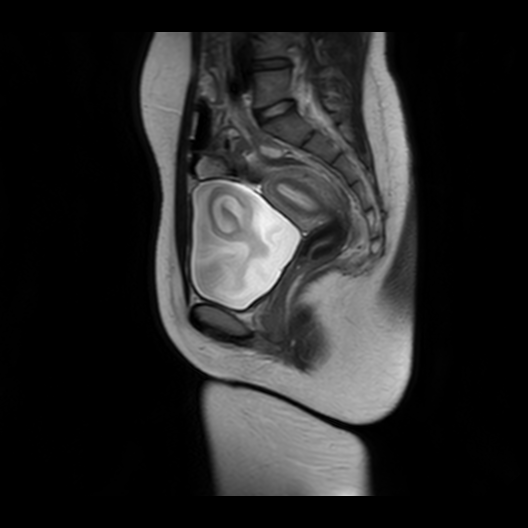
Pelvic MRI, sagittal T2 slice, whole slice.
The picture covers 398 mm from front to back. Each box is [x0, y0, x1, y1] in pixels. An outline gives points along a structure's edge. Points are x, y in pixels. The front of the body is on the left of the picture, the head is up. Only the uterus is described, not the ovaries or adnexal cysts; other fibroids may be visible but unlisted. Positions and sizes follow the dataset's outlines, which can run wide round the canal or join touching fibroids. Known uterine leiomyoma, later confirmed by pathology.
This image runs along the endocervical canal and up the endometrial canal. The uterus is anteverted. The uterus is 8.0 x 5.6 cm on this image, leiomyomas included. An intramural leiomyoma in the posterior uterine body measures 4 x 4 mm.
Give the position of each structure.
The uterus with any fibroids occupies outline 296,169 321,177 343,201 347,237 343,247 329,258 300,263 299,253 308,233 279,213 265,195 263,186 268,175.
The endometrial canal occupies outline 280,183 284,183 295,191 310,198 317,205 317,208 308,210 300,206 277,189 276,186.
Endocervical canal: outline 331,234 333,234 331,240 326,244 318,246 312,252 311,257 308,258 308,253 311,246 316,241.
The leiomyoma is seen at box [303, 173, 307, 177].